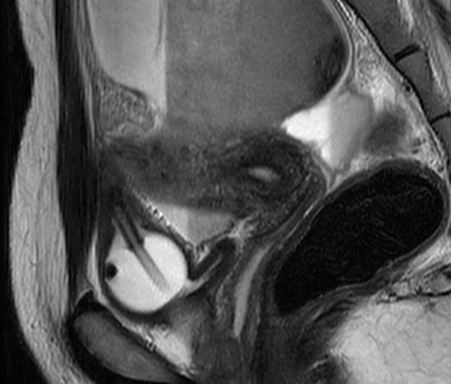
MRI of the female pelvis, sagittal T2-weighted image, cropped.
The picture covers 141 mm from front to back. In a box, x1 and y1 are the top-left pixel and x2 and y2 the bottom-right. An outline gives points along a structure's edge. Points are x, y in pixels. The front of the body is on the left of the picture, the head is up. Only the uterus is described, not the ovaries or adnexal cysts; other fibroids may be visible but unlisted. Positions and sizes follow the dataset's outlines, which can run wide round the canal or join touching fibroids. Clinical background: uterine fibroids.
The plane lies through the endocervical canal, with the endometrium out of plane.
[{"name": "whole uterus", "at": "outline 124,124 150,132 164,127 203,147 232,146 266,130 279,130 308,149 313,164 310,189 289,219 272,230 262,224 260,212 222,213 148,201 128,184 104,141 105,133"}, {"name": "endocervical canal", "at": "box x1=248 y1=166 x2=279 y2=180"}]